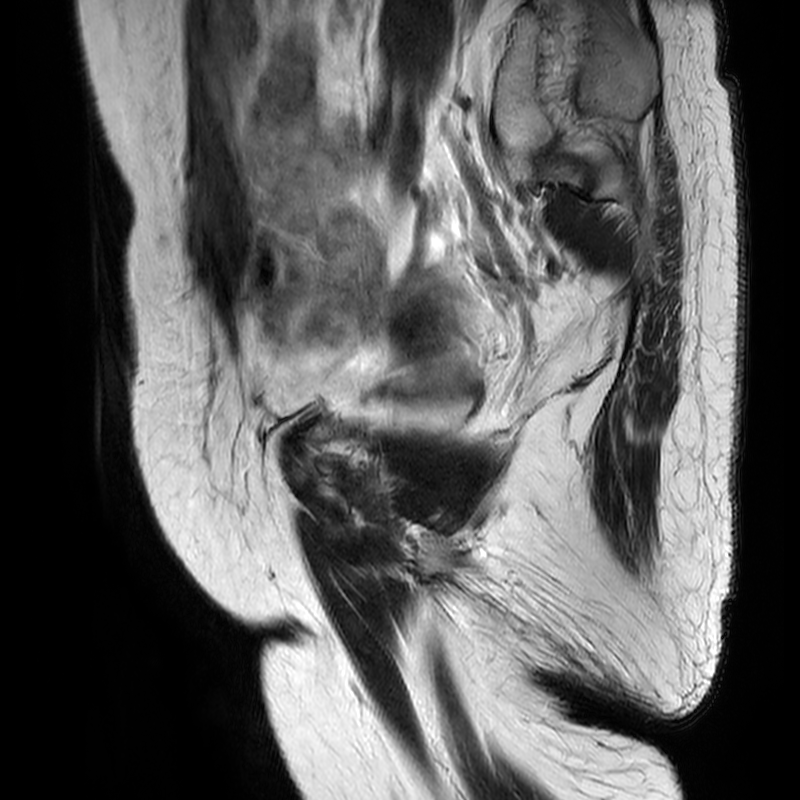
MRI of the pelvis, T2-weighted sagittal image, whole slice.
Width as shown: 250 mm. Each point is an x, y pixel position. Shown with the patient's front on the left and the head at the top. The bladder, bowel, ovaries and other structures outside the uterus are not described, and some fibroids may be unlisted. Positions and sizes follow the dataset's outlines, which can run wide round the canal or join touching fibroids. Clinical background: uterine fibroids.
Findings: This image runs through the lateral part of the uterus, away from the endometrium. There is a 1.7 x 1.4 cm fibroid. It is larger on neighboring slices. On T2 it is hypointense relative to the myometrium.
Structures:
- Myometrium: (437, 291)
- Fibroid: (416, 322)
Impression: Uterine fibroid, 1.7 x 1.4 cm in this plane.